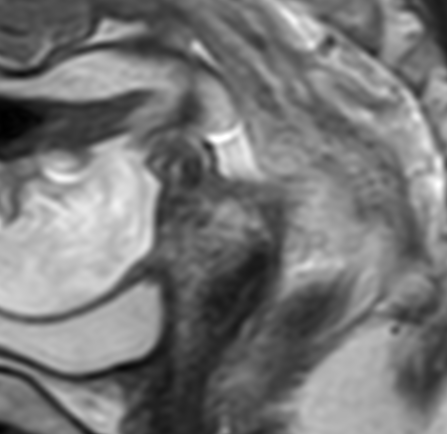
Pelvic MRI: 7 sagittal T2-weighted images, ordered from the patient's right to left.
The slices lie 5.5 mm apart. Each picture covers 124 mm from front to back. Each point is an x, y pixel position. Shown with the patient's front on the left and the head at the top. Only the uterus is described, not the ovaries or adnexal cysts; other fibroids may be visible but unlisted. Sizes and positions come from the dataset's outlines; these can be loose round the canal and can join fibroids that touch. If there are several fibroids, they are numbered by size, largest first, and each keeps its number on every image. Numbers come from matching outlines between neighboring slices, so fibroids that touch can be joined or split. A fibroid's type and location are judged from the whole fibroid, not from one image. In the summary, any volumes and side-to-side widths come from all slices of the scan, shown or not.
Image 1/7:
This image runs through the right lateral part of the uterus, away from the endometrium. Points: myometrium (211, 235).
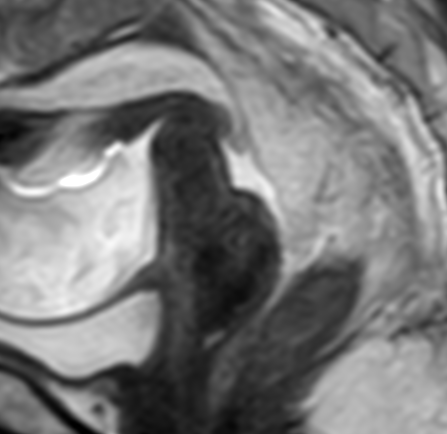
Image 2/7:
The slice passes through the myometrium, with the endometrium out of plane. Points: myometrium (227, 240).
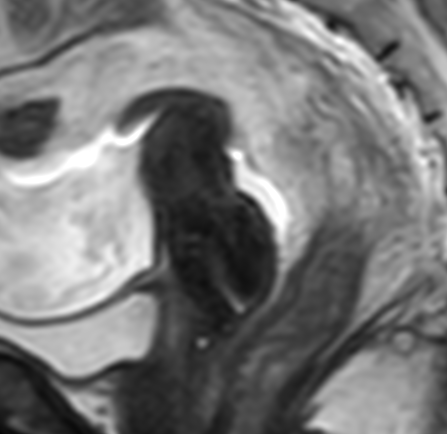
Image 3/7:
This image runs through the uterine canal. There is a nabothian cyst of 3 mm. Points: myometrium (185, 169), uterine canal (235, 301), nabothian cyst (240, 308).
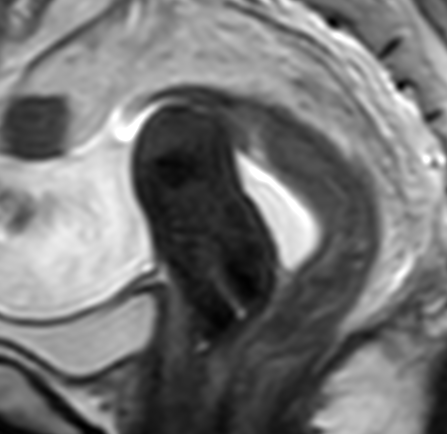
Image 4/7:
The plane lies through the uterine canal. An 11 x 10 mm fibroid is seen. It is hypointense to the myometrium on T2. A 2 mm nabothian cyst is seen. Points: myometrium (209, 222), uterine canal (230, 298), fibroid (177, 166), nabothian cyst (243, 314).
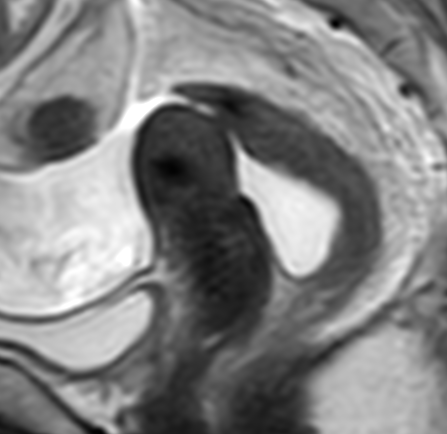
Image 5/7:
The slice passes through the myometrium beside the endometrial canal. There is a 12 x 7 mm fibroid. On T2 it is hypointense relative to the myometrium. Points: myometrium (211, 235), fibroid (172, 166).
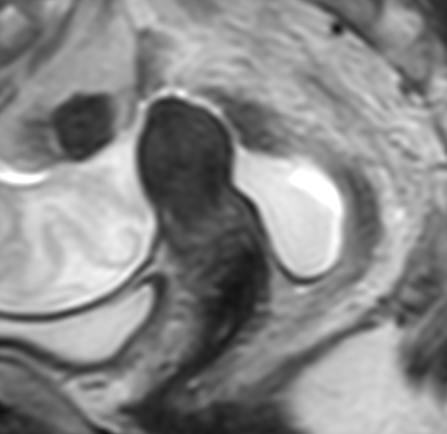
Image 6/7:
The plane lies through the left lateral part of the uterus, away from the endometrium. Points: myometrium (214, 235).
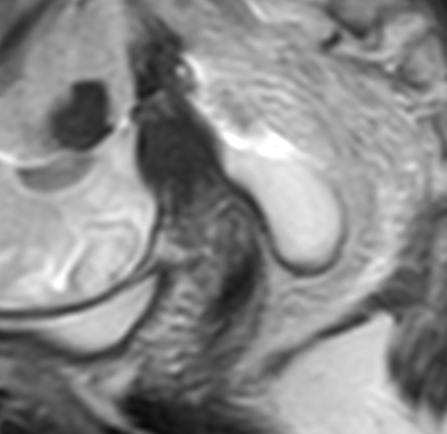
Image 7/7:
Level: through the left lateral part of the uterus. Points: myometrium (174, 159).
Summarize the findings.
- A single fibroid is recorded.
- The fibroid (image 4): 11 x 10 mm, T2 hypointense to the myometrium.
- Nabothian cysts are present, up to 3 mm.